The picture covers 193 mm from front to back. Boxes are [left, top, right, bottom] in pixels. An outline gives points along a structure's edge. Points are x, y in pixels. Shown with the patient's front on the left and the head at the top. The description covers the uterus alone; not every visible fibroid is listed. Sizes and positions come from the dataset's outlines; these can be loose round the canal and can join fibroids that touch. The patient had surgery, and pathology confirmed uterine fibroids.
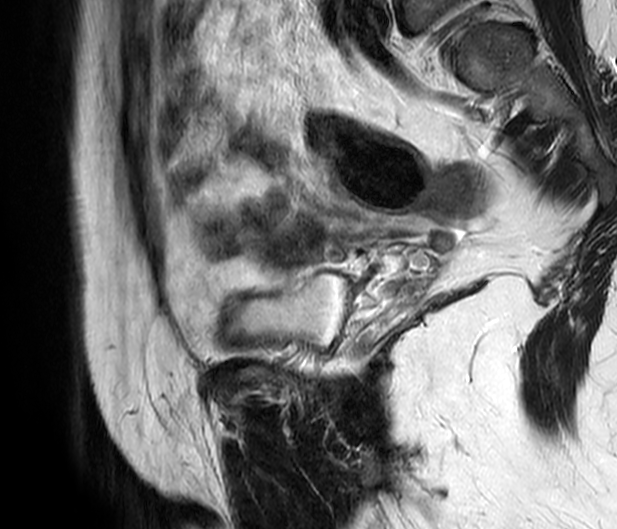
Pelvic MRI, sagittal T2-weighted image, magnified view.
The plane lies through a fibroid, away from the endometrium. A 25 x 17 mm fibroid is seen. It is larger on neighboring slices.
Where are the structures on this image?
The fibroid occupies box [243, 201, 303, 265].